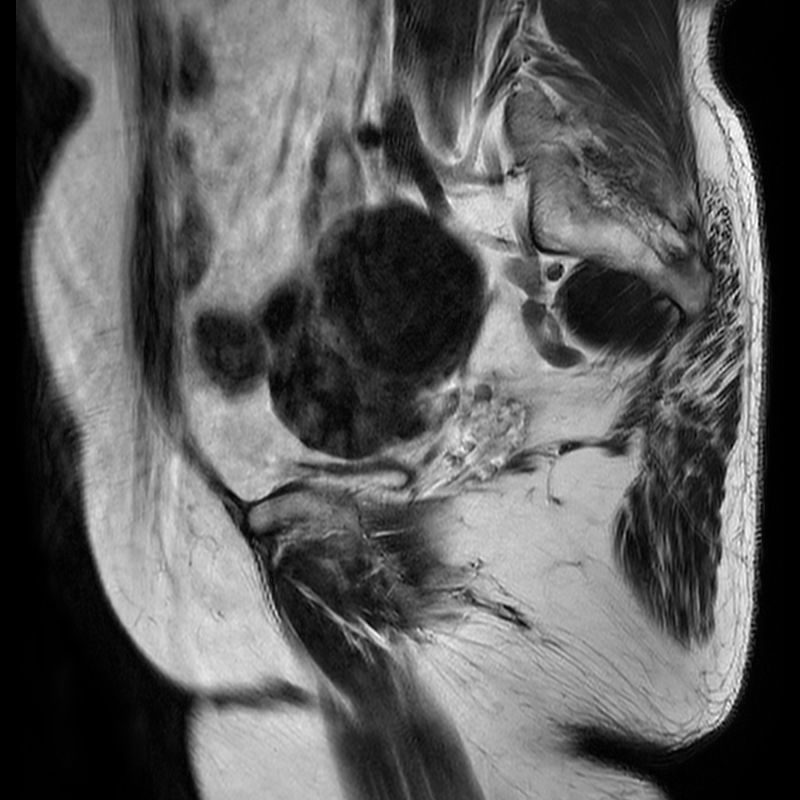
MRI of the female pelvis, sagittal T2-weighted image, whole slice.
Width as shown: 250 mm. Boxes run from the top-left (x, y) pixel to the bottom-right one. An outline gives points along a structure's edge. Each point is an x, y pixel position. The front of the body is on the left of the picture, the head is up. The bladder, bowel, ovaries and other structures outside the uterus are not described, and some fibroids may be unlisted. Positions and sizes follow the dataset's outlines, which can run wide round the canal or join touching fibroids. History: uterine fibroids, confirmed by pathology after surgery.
The slice passes through the lateral part of the uterus, away from the endometrium. Two fibroids are recorded on this image. Fibroid 1: 5.4 x 5.0 cm, intramural/subserosal. Fibroid 2: 1.8 x 1.3 cm, intramural. Both are T2 hypointense to the myometrium. Fibroid 1 bulges the serosal contour.
The whole uterus is seen at outline 393,198 435,217 473,254 487,281 486,309 461,369 430,390 412,391 415,401 429,401 421,433 391,438 366,457 333,456 299,442 279,417 269,385 271,342 258,307 315,259 318,241 336,221.
Fibroid 1 lies at outline 395,209 413,209 429,222 469,256 475,274 454,349 419,375 369,366 344,321 321,317 320,279 337,241 360,214.
Fibroid 2 occupies outline 291,286 309,290 310,305 302,324 288,337 282,338 272,332 266,321 265,309 274,294.